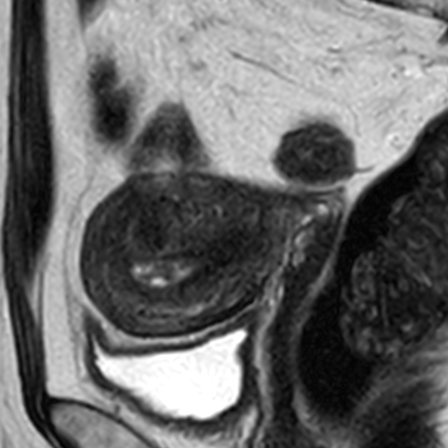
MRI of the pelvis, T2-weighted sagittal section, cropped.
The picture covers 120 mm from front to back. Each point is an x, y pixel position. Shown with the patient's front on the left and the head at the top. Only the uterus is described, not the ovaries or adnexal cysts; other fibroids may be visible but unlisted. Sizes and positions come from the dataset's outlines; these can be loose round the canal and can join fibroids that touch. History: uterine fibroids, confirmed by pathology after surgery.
The plane lies through the body of the uterus and its endometrium. An 11 x 10 mm myoma is seen in the posterior body. On T2 it is hypointense relative to the myometrium.
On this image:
- Myometrium: (241, 224)
- Endometrial canal: (156, 271)
- Myoma: (150, 236)